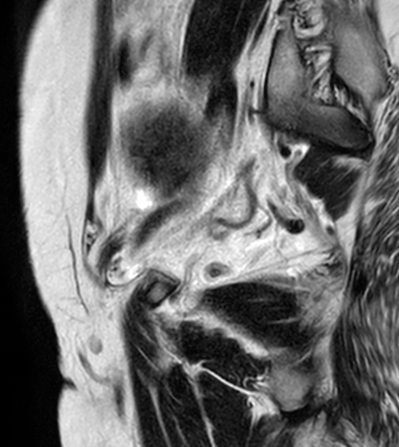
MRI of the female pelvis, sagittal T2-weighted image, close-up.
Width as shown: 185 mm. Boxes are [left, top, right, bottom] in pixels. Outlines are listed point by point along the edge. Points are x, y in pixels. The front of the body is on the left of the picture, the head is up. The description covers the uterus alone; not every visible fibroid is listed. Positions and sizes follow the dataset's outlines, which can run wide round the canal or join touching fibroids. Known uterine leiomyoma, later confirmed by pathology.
Findings: The slice passes through the lateral part of the uterus, away from the endometrium. A fibroid measures 33 x 29 mm. This slice cuts it off-center. It is T2 hypointense to the myometrium.
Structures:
- Whole uterus: outline 164,103 190,109 211,135 211,170 195,192 156,195 126,164 124,116 131,109
- Fibroid: outline 163,117 182,117 196,128 196,155 180,175 157,174 146,157 129,152 129,148 150,125
Impression: Uterine fibroid, 33 x 29 mm in this plane.